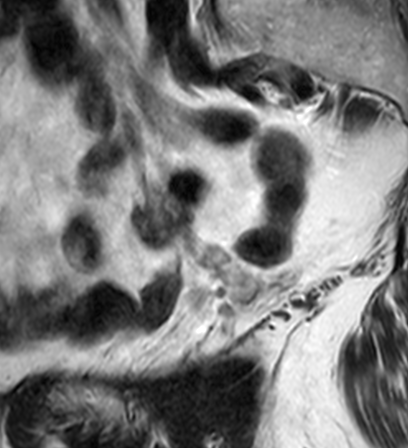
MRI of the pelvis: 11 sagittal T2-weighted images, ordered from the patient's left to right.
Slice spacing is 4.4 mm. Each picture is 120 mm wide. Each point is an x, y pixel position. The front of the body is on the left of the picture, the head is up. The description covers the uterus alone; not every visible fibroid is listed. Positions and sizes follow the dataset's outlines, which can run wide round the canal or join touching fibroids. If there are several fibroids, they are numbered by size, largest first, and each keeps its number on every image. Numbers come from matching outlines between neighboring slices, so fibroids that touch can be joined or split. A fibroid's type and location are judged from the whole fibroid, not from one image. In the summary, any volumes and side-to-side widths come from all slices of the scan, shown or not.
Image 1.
Level: through the left lateral part of the uterus, away from the endometrium.
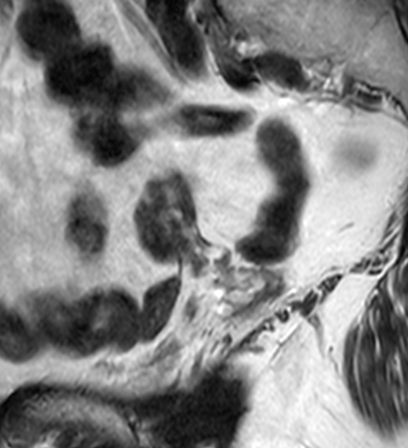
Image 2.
The slice passes through the left lateral part of the uterus.
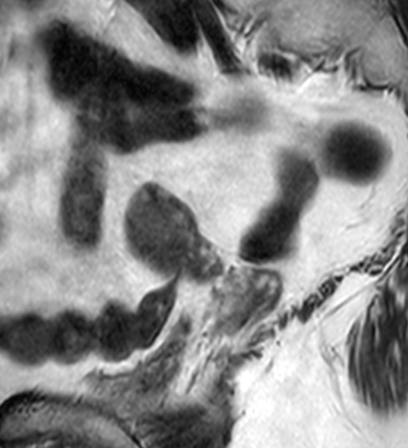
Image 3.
The slice passes through the left lateral part of the uterus, away from the endometrium.
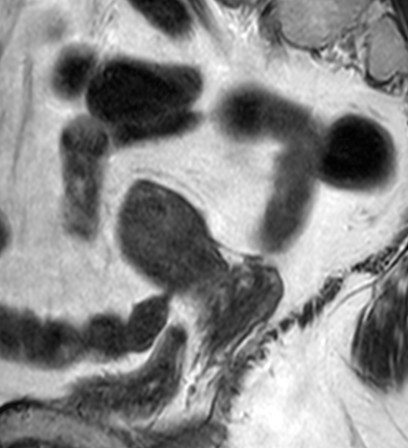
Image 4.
This image runs through the left lateral part of the uterus, away from the endometrium.
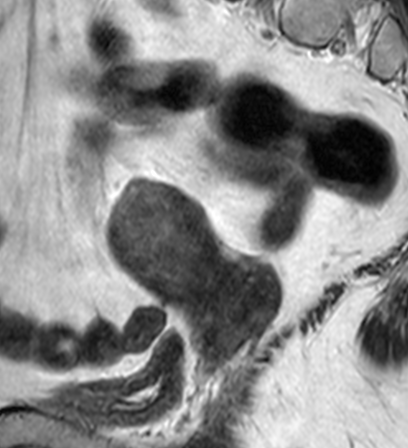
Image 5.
The plane lies through the myometrium, with the endometrium out of plane.
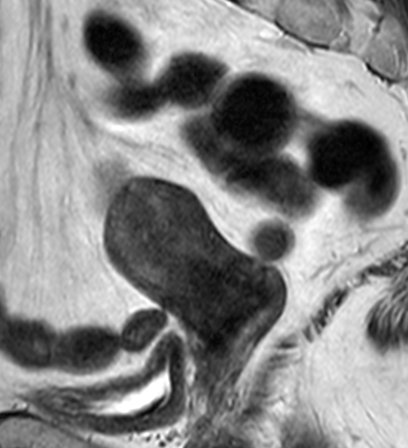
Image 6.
Level: through the myometrium, with the endometrium out of plane.
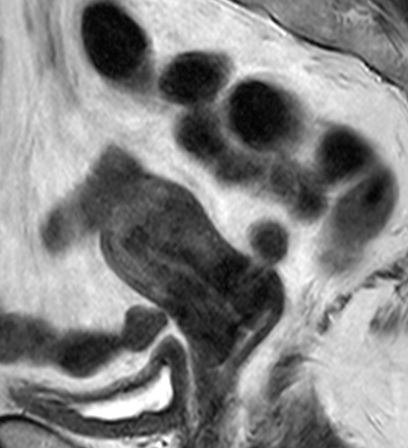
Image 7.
The plane lies along the endocervical canal and up the endometrial canal. At least one myoma is seen. Myoma 2 at (137, 239): 9 x 7 mm.
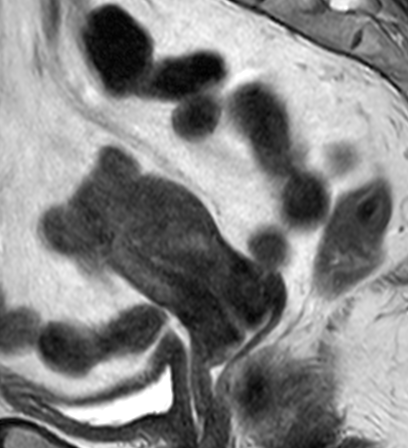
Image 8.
The plane lies through the endometrial and endocervical canals.
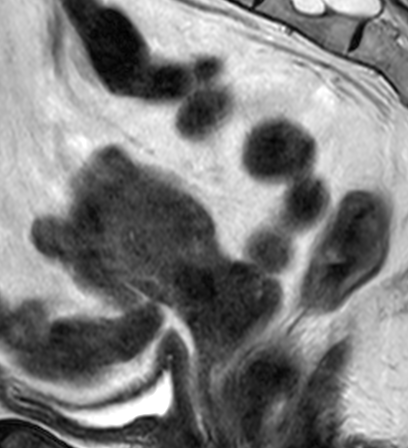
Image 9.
The plane lies through the edge of the endometrial canal. At least one myoma is seen. Myoma 1 at (195, 223): 14 x 9 mm, intramural/subserosal, T2 isointense to the myometrium.
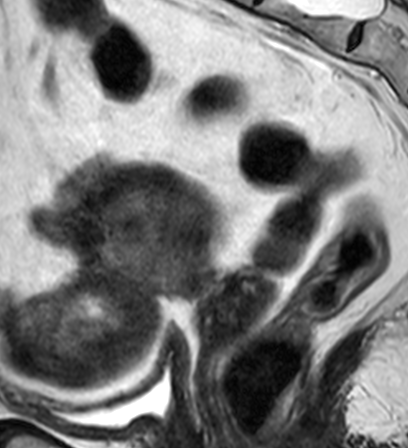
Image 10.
The slice passes through the myometrium beside the endometrial canal. One myoma is recorded on this image. Myoma 1 at (195, 234): 11 x 8 mm, intramural/subserosal.
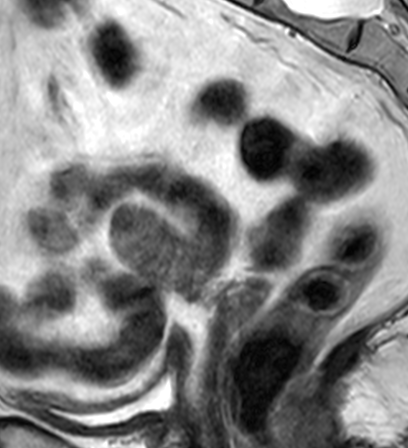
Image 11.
This image runs through the right lateral part of the uterus, away from the endometrium.
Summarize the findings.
With any fibroids the uterus measures about 61 x 38 x 48 mm (two sagittal diameters x width) and 50 mL. At least two myomas are recorded. Myoma 1, the largest (image 9): 14 x 9 mm, intramural/subserosal, T2 isointense to the myometrium. Myoma 2 (image 7): 9 x 7 mm.